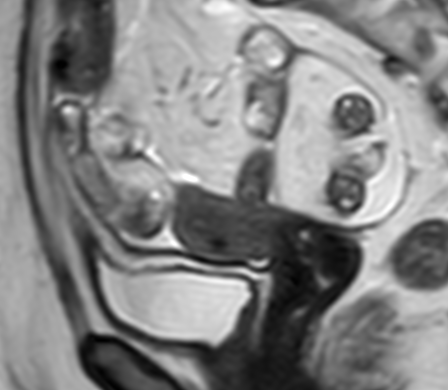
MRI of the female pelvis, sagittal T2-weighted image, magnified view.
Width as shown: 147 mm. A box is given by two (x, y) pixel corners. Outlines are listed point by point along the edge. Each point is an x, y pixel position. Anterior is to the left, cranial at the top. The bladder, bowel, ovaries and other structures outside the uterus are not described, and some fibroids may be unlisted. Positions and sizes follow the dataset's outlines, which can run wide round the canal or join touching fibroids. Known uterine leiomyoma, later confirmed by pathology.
Level: through the endocervical canal and the edge of the endometrial canal. There is a 7 x 5 mm myoma.
[{"name": "whole uterus", "at": "box (174, 186)-(348, 314)"}, {"name": "endocervical canal", "at": "outline (315, 255) (320, 262) (320, 274) (334, 281) (320, 292) (308, 283) (313, 276) (313, 267) (301, 260) (301, 258) (313, 258)"}, {"name": "endometrium", "at": "box (193, 218)-(206, 226)"}, {"name": "myoma", "at": "box (207, 236)-(226, 249)"}]